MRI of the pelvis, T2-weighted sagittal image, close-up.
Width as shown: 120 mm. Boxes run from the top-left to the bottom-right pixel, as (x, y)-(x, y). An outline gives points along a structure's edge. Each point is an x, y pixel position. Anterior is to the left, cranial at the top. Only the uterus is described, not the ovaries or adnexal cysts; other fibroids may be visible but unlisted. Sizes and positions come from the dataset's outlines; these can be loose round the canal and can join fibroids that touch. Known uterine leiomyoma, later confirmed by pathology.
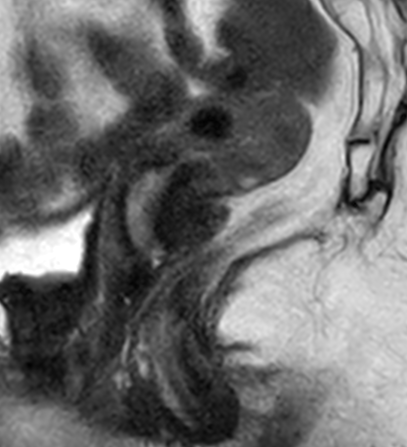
This image runs along the endocervical canal and up the endometrial canal. Retroverted uterus. Size of the uterus in this plane: 78 x 40 mm, fibroids included. A 14 x 10 mm fibroid is seen high in the anterior body, near the fundus. On T2 it is hypointense relative to the myometrium.
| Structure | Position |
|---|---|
| whole uterus | outline (258, 91) (303, 100) (311, 138) (296, 164) (232, 191) (221, 232) (155, 270) (141, 293) (121, 290) (100, 240) (114, 167) (187, 97) |
| endometrial and endocervical canal | outline (193, 150) (209, 150) (209, 155) (197, 155) (179, 162) (174, 167) (171, 182) (150, 209) (156, 243) (171, 258) (150, 271) (143, 247) (129, 232) (128, 202) (131, 181) (149, 168) (164, 165) (173, 159) (176, 161) |
| endometrium | box (241, 136)-(250, 144) |
| fibroid | outline (196, 109) (229, 114) (229, 134) (206, 137) (187, 128) |